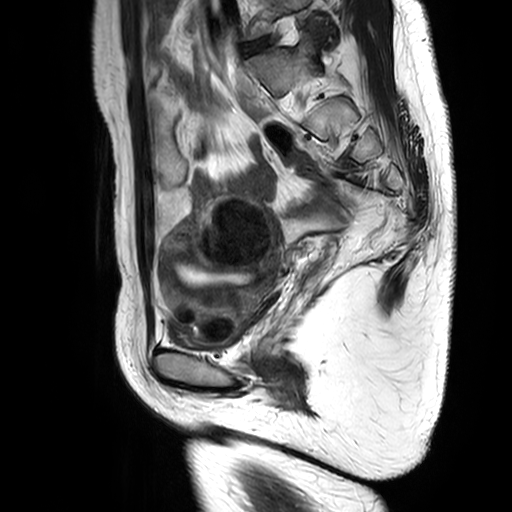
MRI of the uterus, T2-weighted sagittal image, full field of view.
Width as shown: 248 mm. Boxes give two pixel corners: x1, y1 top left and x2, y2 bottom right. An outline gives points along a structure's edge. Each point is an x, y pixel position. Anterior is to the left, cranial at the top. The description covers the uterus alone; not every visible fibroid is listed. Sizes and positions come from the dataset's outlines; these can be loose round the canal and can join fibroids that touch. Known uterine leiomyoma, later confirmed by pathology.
Findings: The slice passes through the endometrial canal. At least four leiomyomas are seen. Leiomyoma 1 at (238, 235): 36 x 35 mm, in the posterior body just above the isthmus. Leiomyoma 2 at (218, 329): 16 x 12 mm, intramural/subserosal, in the anterior body. Leiomyoma 3 at (221, 299): 19 x 10 mm, in the anterior uterine body. Leiomyoma 4 at (184, 314): 10 x 8 mm, intramural/subserosal, in the anterior body. All are T2 hypointense to the myometrium. The endometrium is about 8 mm thick on this image.
Impression: Multiple uterine leiomyomas, the largest 36 x 35 mm in this plane.